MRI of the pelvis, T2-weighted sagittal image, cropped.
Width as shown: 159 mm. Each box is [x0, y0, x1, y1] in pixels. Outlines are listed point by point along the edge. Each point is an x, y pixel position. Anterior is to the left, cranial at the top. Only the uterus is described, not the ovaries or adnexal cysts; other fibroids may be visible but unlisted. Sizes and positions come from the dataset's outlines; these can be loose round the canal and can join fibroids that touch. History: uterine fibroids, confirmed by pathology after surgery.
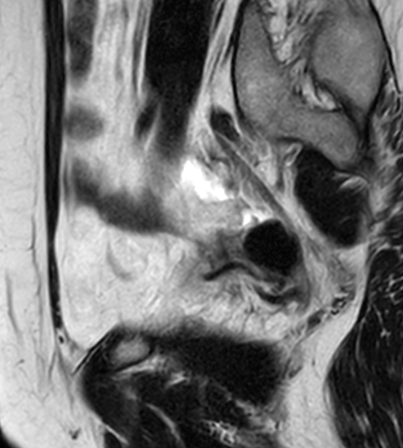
Level: through a fibroid, away from the endometrium. A fibroid measures 2.4 x 2.0 cm. It is hypointense to the myometrium on T2.
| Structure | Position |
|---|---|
| fibroid | box [245, 219, 298, 276] |